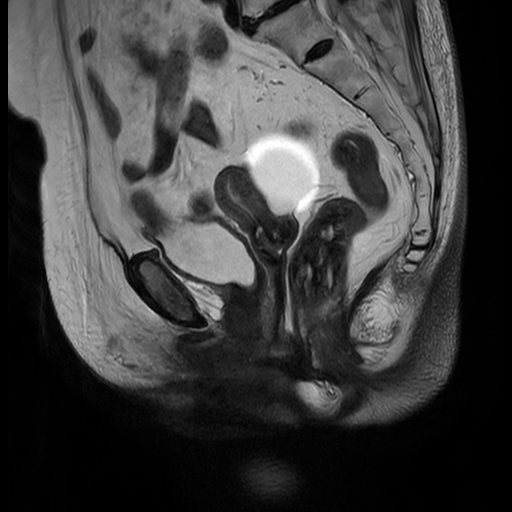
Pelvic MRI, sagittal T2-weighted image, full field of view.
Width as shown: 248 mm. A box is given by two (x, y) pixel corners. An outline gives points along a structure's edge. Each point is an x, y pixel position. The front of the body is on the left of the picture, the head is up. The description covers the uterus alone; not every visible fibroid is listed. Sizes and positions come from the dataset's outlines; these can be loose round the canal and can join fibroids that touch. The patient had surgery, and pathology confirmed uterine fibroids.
The plane lies along the endocervical canal and up the endometrial canal. The uterus is 5.3 x 2.7 cm on this image, myomas included. There is a 6 x 4 mm myoma. There are nabothian cysts, up to 7 mm.
On this image:
- Whole uterus: outline (228, 167) (237, 167) (247, 172) (269, 211) (274, 216) (283, 218) (286, 223) (287, 238) (281, 255) (273, 265) (268, 264) (259, 256) (250, 238) (240, 225) (224, 212) (215, 198) (213, 192) (215, 180)
- Endocervical canal: outline (262, 229) (264, 235) (269, 241) (284, 245) (283, 249) (282, 247) (276, 250) (279, 254) (282, 251) (279, 257) (263, 247) (259, 239) (259, 232)
- Endometrium: outline (228, 174) (229, 175) (229, 189) (233, 197) (236, 201) (241, 204) (253, 215) (256, 219) (256, 221) (260, 225) (258, 227) (255, 220) (248, 212) (240, 205) (235, 203) (229, 195) (227, 191) (227, 178)
- Myoma: box (263, 220)-(275, 227)
- Nabothian cyst 1: box (256, 226)-(261, 238)
- Nabothian cyst 2: box (277, 248)-(282, 253)